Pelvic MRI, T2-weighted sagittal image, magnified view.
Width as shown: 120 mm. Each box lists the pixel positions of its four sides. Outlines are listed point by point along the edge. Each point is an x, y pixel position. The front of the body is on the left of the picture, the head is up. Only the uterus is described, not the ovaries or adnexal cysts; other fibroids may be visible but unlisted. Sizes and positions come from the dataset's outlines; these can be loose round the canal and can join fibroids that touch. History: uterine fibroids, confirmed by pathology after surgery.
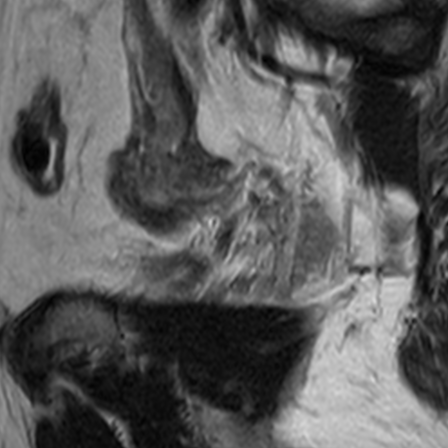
The slice passes through the lateral part of the uterus.
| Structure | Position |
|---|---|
| uterus with any fibroids | outline (174, 145) (221, 152) (232, 172) (226, 201) (179, 239) (147, 232) (111, 199) (114, 152) |